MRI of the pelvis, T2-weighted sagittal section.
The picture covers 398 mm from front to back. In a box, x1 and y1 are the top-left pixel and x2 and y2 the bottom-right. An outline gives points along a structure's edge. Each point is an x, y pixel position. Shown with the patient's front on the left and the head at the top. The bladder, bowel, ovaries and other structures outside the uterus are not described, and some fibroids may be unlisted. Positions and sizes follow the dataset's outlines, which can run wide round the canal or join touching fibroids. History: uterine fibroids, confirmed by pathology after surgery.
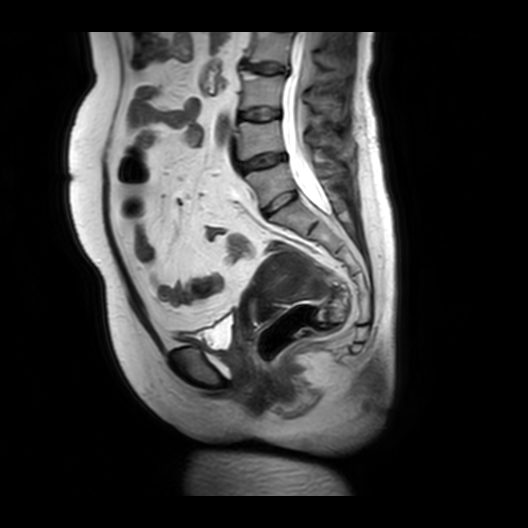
This image runs through the endometrial and endocervical canals. The uterus is retroverted. There is a 1.7 x 1.6 cm intramural/subserosal fibroid at the posterior fundus. It is about isointense to the myometrium on T2. A 3 mm nabothian cyst is seen.
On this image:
- Uterus with any fibroids: box x1=239 y1=252 x2=328 y2=337
- Endocervical canal: box x1=249 y1=297 x2=259 y2=327
- Endometrium: outline 281,276 285,276 271,288 269,289 266,289 267,289 268,287 271,285 273,281 279,278
- Fibroid: box x1=308 y1=279 x2=326 y2=297
- Nabothian cyst: box x1=254 y1=322 x2=256 y2=325